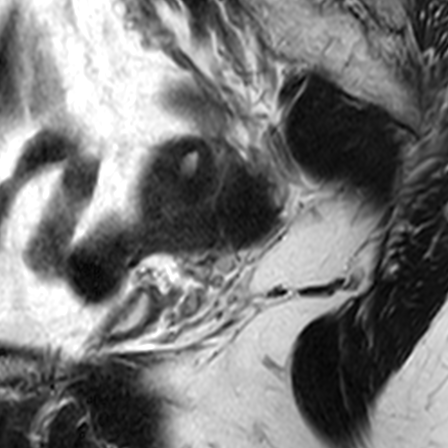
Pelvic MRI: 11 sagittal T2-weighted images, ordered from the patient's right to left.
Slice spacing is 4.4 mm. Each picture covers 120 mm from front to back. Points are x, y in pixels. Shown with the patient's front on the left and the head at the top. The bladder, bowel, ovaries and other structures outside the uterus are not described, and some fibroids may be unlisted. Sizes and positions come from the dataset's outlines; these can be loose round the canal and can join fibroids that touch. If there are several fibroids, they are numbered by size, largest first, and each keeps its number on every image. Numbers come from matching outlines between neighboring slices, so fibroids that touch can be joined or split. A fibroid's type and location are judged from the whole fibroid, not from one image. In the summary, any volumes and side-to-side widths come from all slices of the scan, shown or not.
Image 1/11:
This image runs through the edge of the endometrial canal. At least two fibroids are seen. Fibroid 1: 2.1 x 1.6 cm, intramural/subserosal, in the posterior body just above the isthmus, T2 hypointense to the myometrium. Fibroid 2: 1.4 x 1.4 cm, intramural/subserosal. Points: myometrium (163, 190), endometrial canal (188, 163), fibroid 1 (248, 206), fibroid 2 (196, 230).
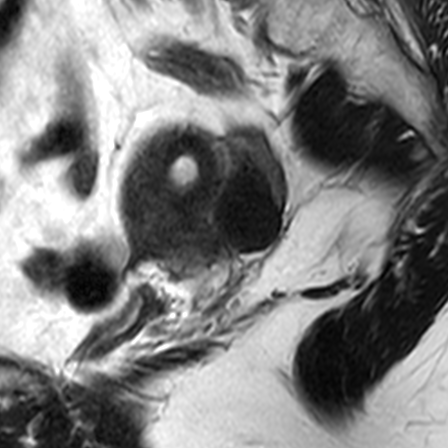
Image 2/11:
The slice passes through the endometrial canal. At least two fibroids are seen. Fibroid 1: 2.2 x 1.8 cm, intramural/subserosal, low in the posterior body, near the isthmus, T2 hypointense to the myometrium. Fibroid 2: 1.8 x 1.4 cm, intramural/subserosal, T2 isointense to the myometrium. Fibroid 1 bulges the serosal contour. Points: myometrium (147, 205), endometrial canal (183, 174), fibroid 1 (244, 212), fibroid 2 (192, 244).
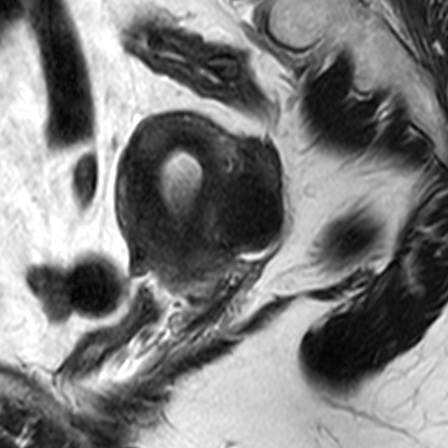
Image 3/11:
This image runs through the body of the uterus and its endometrium. One fibroid is recorded on this image. Fibroid 1: 2.1 x 1.9 cm, intramural/subserosal, low in the posterior body, near the isthmus, T2 hypointense to the myometrium. Points: myometrium (183, 252), endometrial canal (179, 176), fibroid 1 (242, 214).
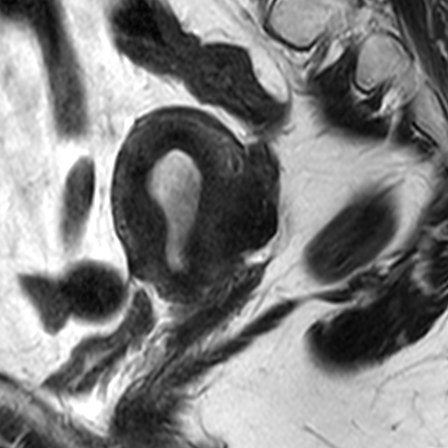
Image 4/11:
The slice passes through the body of the uterus and its endometrium. At least one fibroid is seen. Fibroid 1: 2.1 x 1.5 cm, intramural/subserosal, in the posterior body just above the isthmus, T2 hypointense to the myometrium. Points: myometrium (226, 168), endometrial canal (174, 181), fibroid 1 (244, 223).
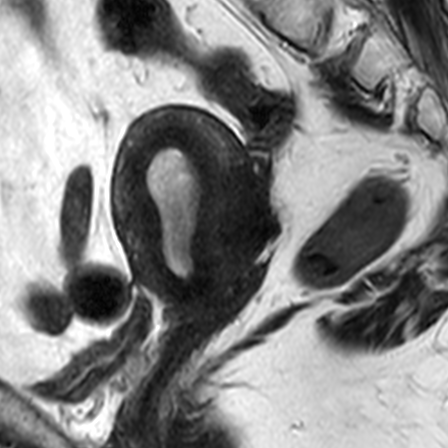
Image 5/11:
The plane lies through the body of the uterus and its endometrium. At least one fibroid is seen. Fibroid 1: 1.9 x 1.5 cm, intramural/subserosal, low in the posterior body, near the isthmus. Points: myometrium (228, 188), endometrial canal (172, 177), fibroid 1 (242, 239).
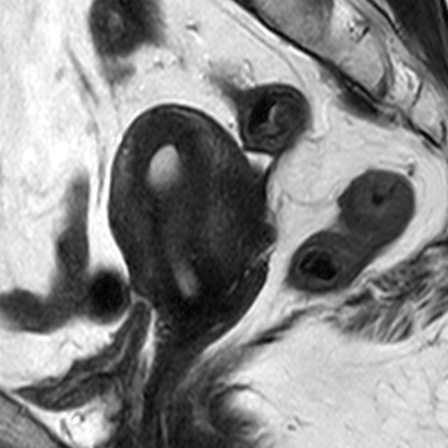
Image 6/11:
The slice passes along the endocervical canal and up the endometrial canal. Size of the uterus in this plane: 6.4 x 4.4 cm, fibroids included. Two fibroids are recorded on this image. Fibroid 1: 1.1 x 0.8 cm, low in the posterior body, near the isthmus. Fibroid 3: 1.0 x 0.7 cm, intramural, in the posterior uterine body. Points: myometrium (194, 223), endometrial canal (163, 170), endocervical canal (185, 277), fibroid 1 (255, 239), fibroid 3 (233, 186).
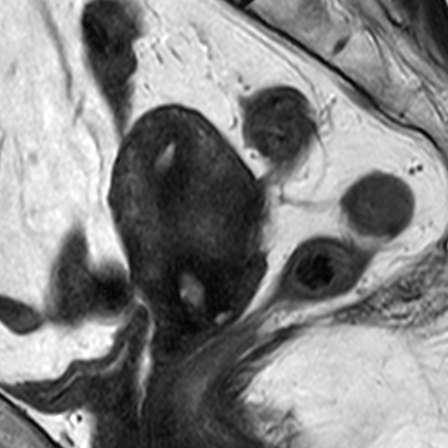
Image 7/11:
The plane lies through the endocervical canal and the edge of the endometrial canal. One fibroid is recorded on this image. Fibroid 3: 1.1 x 1.1 cm, intramural, in the posterior uterine body, T2 isointense to the myometrium. Points: myometrium (165, 217), endocervical canal (190, 289), endometrial canal (165, 159), fibroid 3 (228, 196).
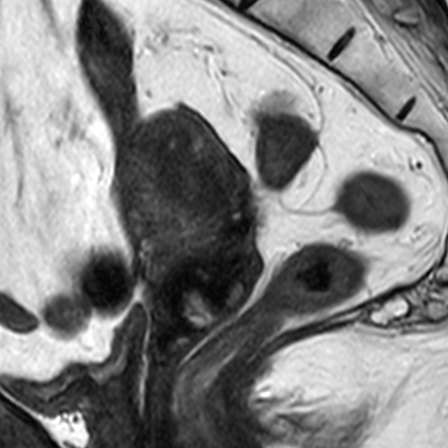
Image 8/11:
The slice passes through the endocervical canal and the edge of the endometrial canal. One fibroid is recorded on this image. Fibroid 3: 10 x 7 mm, intramural, in the posterior uterine body. A 4 mm nabothian cyst is seen. Points: myometrium (188, 235), endocervical canal (196, 306), endometrial canal (172, 145), fibroid 3 (226, 176), nabothian cyst (197, 320).
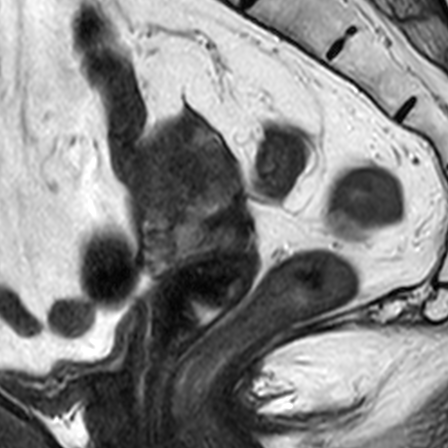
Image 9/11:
Level: through the endocervical canal, with the endometrium out of plane. Points: myometrium (196, 235), endocervical canal (201, 311).
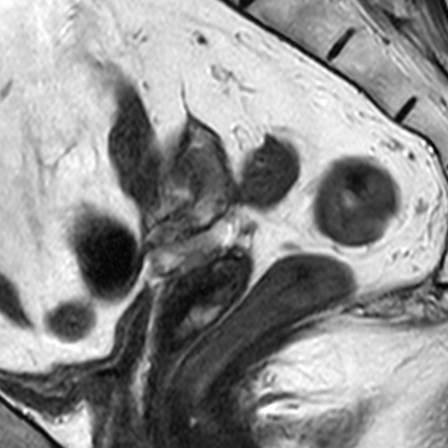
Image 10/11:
Level: through the left lateral part of the uterus, away from the endometrium. Points: myometrium (185, 177).
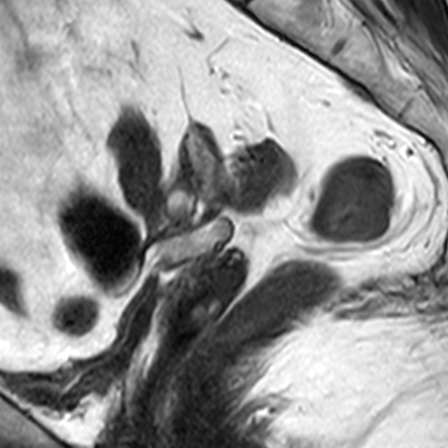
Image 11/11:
The slice passes through the cervix, with little or none of the uterine body in plane. Points: cervical stroma (194, 304).
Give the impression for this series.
The uterus measures 6.4 x 4.4 cm on its largest sagittal section. There are at least three fibroids. Fibroid 1, the largest (image 2): 2.2 x 1.8 cm, intramural/subserosal, in the posterior body just above the isthmus, T2 hypointense to the myometrium. Fibroid 2 (image 2): 1.8 x 1.4 cm, intramural/subserosal, T2 isointense to the myometrium. Fibroid 3 (image 7): 1.1 x 1.1 cm, intramural, in the posterior body, T2 isointense to the myometrium. One nabothian cyst of 4 mm. Pathology after surgery confirmed uterine fibroids.